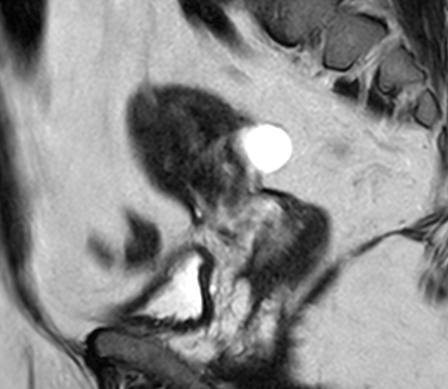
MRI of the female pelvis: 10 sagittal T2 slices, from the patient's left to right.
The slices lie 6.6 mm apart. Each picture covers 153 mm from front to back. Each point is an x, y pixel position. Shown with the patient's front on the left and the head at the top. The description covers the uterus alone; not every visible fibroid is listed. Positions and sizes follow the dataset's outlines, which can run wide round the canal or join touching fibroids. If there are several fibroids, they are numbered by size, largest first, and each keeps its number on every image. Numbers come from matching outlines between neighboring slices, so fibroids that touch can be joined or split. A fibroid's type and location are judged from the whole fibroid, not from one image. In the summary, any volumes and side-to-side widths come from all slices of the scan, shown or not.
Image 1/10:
This image runs through the left lateral part of the uterus, away from the endometrium. Points: myometrium (182, 141).
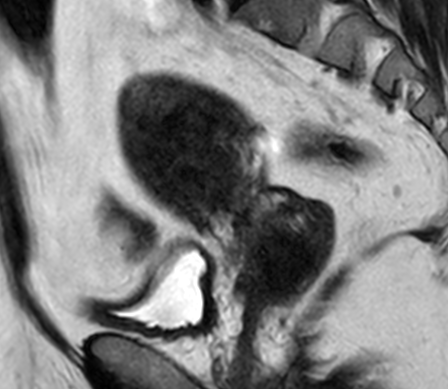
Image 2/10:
The plane lies through the left lateral part of the uterus. Points: myometrium (198, 156).
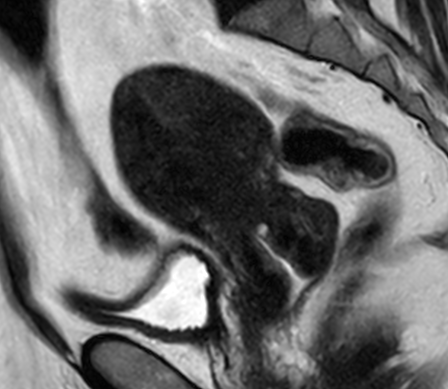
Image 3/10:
Level: through the cervix and its canal but beside the endometrium. There is a nabothian cyst of 4 mm. Points: myometrium (194, 154), endocervical canal (275, 260), nabothian cyst (262, 229).
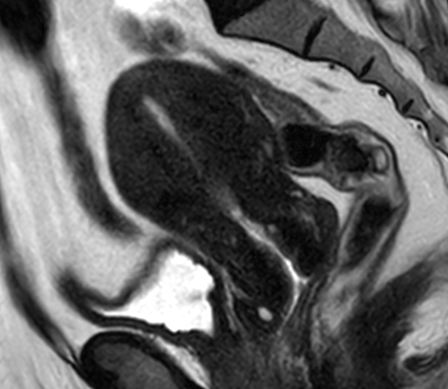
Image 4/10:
The slice passes along the endocervical canal and up the endometrial canal. There is a 1.7 x 1.2 cm intramural fibroid in the anterior body. There are nabothian cysts, up to 6 mm. Points: myometrium (236, 146), endocervical canal (271, 242), endometrial canal (150, 103), fibroid (149, 178), nabothian cyst (263, 313), nabothian cyst (271, 227).
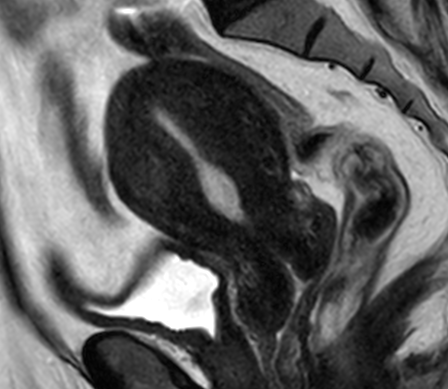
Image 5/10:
This image runs through the endometrial and endocervical canals. An intramural fibroid in the anterior body measures 2.0 x 1.9 cm. It has intermediate T2 signal. Endometrial thickness is about 10 mm here. Points: myometrium (233, 128), endometrial canal (218, 188), endocervical canal (298, 287), fibroid (151, 173).
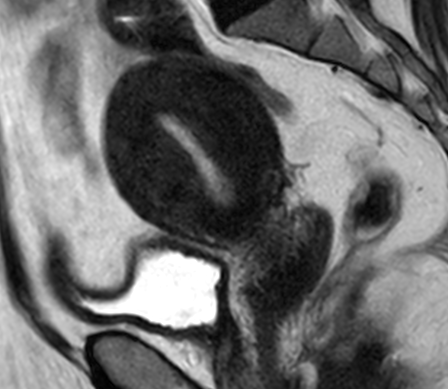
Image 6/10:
The slice passes through the body of the uterus and its endometrium. An intramural fibroid in the anterior uterine body measures 1.7 x 1.4 cm. Points: myometrium (231, 127), endometrial canal (215, 185), fibroid (157, 178).
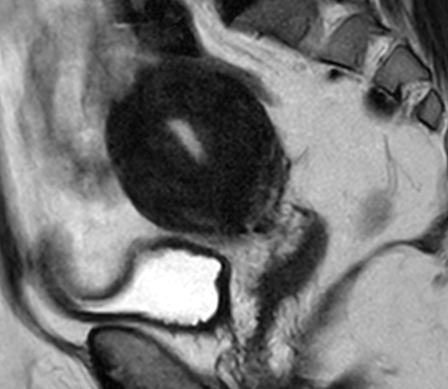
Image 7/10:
The plane lies through the body of the uterus and its endometrium. Points: myometrium (234, 191), endometrial canal (179, 125).
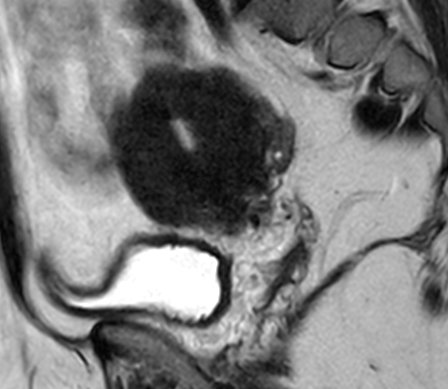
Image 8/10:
Level: through the body of the uterus and its endometrium. Points: myometrium (223, 183), endometrial canal (179, 127).
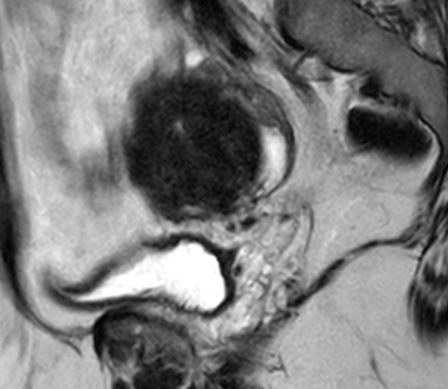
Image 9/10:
This image runs through the myometrium, at the margin of the endometrial canal. Points: myometrium (215, 162), endometrial canal (179, 124).
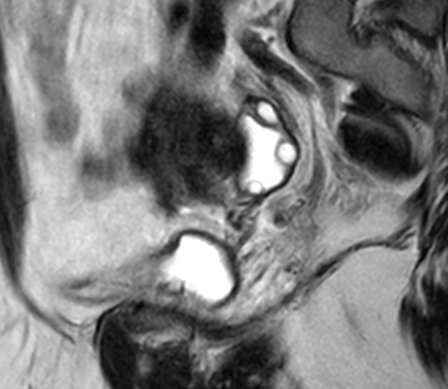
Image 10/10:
This image runs through the right lateral part of the uterus. Points: myometrium (185, 149).
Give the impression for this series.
- The uterus lies anteverted.
- Uterine size with any fibroids: about 10.2 x 6.0 x 6.6 cm, 180 mL.
- A single fibroid is recorded.
- The fibroid (image 5): 2.0 x 1.9 cm, intramural, in the anterior uterine body, intermediate T2 signal.
- Nabothian cysts measure up to 6 mm.